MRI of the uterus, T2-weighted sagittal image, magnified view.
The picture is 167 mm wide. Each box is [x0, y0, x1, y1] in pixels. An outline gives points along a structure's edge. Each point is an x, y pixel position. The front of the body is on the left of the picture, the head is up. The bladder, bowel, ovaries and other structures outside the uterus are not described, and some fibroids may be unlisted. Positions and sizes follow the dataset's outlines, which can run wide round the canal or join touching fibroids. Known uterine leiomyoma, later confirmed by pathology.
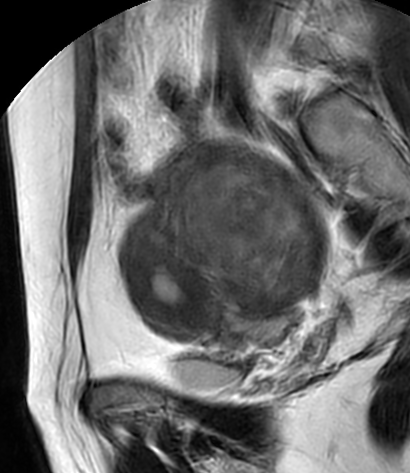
Level: through the endometrial canal. A 6.4 x 4.0 cm intramural fibroid is seen in the posterior uterine body. It lies within the myometrium and reaches the serosal surface.
[{"name": "uterus with any fibroids", "at": "box [118, 136, 328, 341]"}, {"name": "endometrial canal", "at": "box [151, 276, 179, 304]"}, {"name": "fibroid", "at": "box [184, 167, 308, 296]"}]